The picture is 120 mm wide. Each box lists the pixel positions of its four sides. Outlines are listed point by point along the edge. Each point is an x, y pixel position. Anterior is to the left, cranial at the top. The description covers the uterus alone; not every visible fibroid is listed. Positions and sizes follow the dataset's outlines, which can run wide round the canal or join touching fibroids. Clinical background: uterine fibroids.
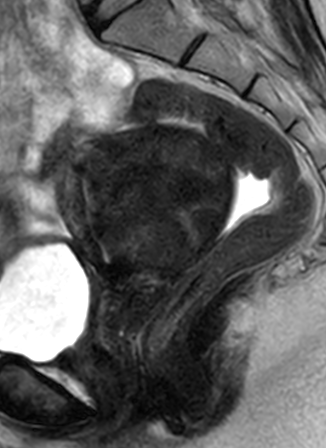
Pelvic MRI, sagittal T2-weighted image, cropped.
Findings: The plane lies through the uterine canal. A 5.4 x 4.9 cm leiomyoma is seen. It is about isointense to the myometrium on T2.
Impression: Uterine leiomyoma, 5.4 x 4.9 cm in this plane.